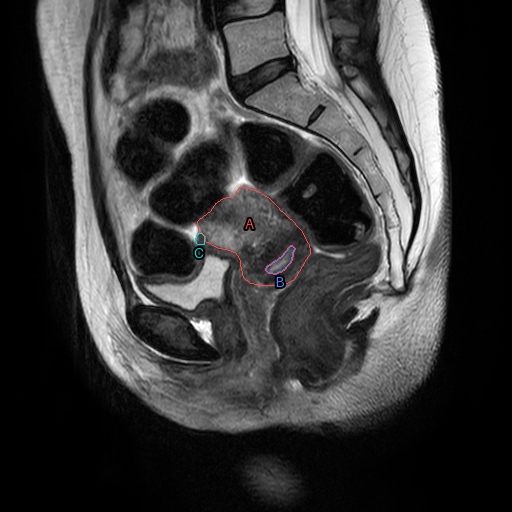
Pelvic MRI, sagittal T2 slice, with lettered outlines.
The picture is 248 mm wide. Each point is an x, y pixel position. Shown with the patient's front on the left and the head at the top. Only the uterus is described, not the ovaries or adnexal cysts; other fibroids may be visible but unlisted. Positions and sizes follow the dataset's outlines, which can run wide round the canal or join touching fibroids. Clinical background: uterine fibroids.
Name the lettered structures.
A: myometrium and cervical stroma
B: endocervical canal
C: myoma
Level: through the cervix and its canal but beside the endometrium. A subserosal myoma at (200, 238) measures 6 x 6 mm.